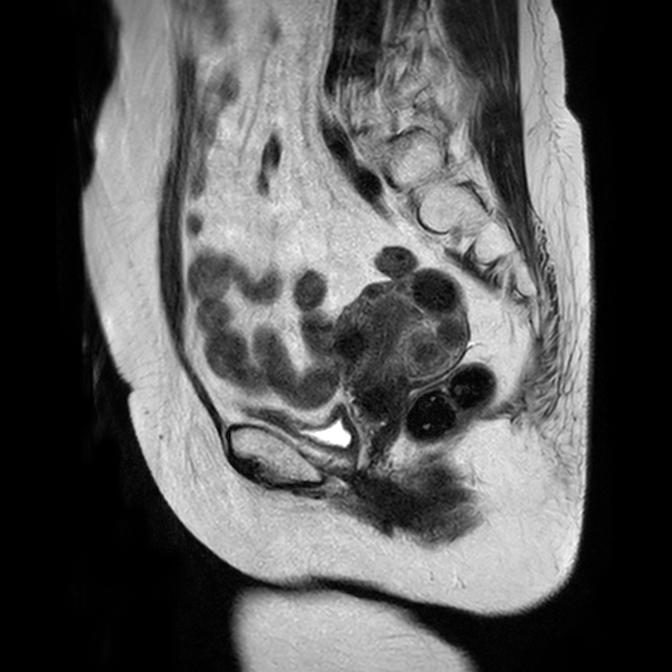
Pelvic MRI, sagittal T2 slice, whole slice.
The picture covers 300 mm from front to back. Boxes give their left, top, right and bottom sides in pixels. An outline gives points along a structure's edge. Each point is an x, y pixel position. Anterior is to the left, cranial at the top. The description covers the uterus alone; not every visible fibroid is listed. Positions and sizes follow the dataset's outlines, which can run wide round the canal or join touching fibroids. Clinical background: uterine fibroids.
This image runs through the body of the uterus and its endometrium. At least five fibroids are seen. Fibroid 1 at (421, 355): 23 x 22 mm, intramural, in the posterior body, heterogeneous T2 signal. Fibroid 2 at (435, 293): 24 x 19 mm, intramural/subserosal, at the fundus, T2 hypointense to the myometrium. Fibroid 3 at (451, 334): 17 x 12 mm, intramural, at the posterior fundus, T2 hypointense to the myometrium. Fibroid 4 at (348, 344): 15 x 14 mm, intramural, low in the anterior body, near the isthmus, T2 hypointense to the myometrium. Fibroid 5 at (373, 291): 10 x 9 mm, intramural/subserosal, at the anterior fundus.